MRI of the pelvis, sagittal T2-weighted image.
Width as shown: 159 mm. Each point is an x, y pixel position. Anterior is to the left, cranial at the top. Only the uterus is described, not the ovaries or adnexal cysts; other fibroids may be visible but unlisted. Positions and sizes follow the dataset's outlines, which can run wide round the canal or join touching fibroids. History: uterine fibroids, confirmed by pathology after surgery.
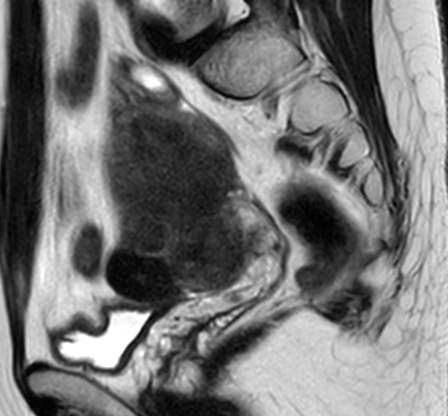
Findings: The slice passes through the edge of the endometrial canal. This slice shows at least three fibroids. Fibroid 1: 23 x 21 mm, intramural, in the anterior isthmus, T2 isointense to the myometrium. Fibroid 2: 25 x 18 mm, in the anterior body just above the isthmus, T2 hypointense to the myometrium. Fibroid 3: 15 x 13 mm, intramural, in the anterior uterine body, T2 isointense to the myometrium.
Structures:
- Myometrium: (184, 176)
- Endometrial canal: (147, 135)
- Fibroid 1: (208, 255)
- Fibroid 2: (135, 278)
- Fibroid 3: (149, 236)
Impression: Multiple uterine fibroids, the largest 23 x 21 mm in this plane.